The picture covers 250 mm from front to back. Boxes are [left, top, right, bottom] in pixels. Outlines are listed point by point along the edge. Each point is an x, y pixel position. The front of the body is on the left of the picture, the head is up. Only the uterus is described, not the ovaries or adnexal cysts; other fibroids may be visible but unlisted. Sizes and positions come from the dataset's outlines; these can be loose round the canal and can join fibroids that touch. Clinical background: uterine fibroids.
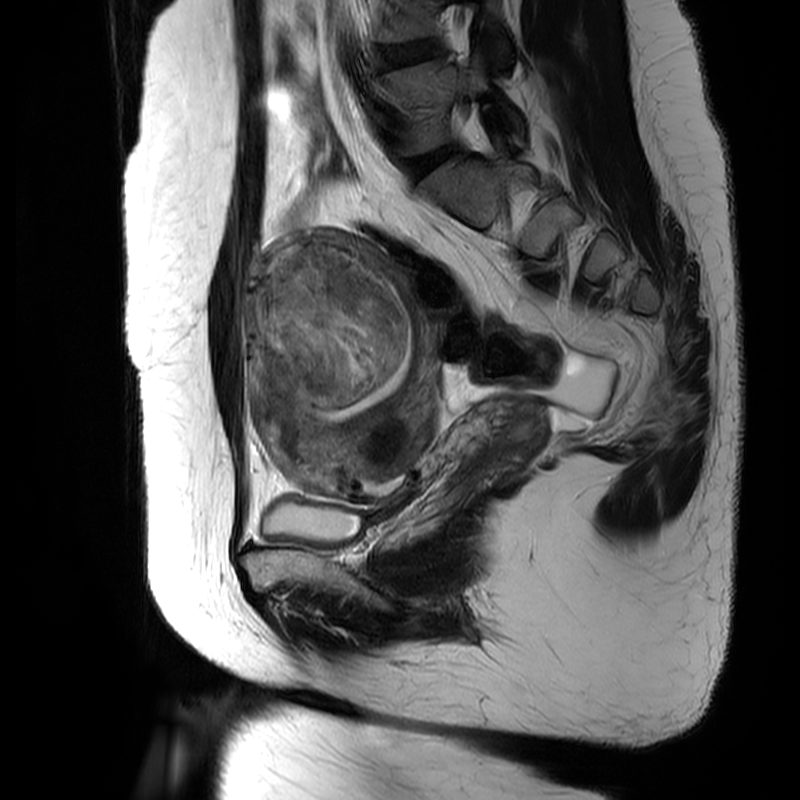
MRI of the female pelvis, sagittal T2 slice.
The slice passes through the endometrial canal. Two fibroids are recorded on this image. Fibroid 1: 53 x 44 mm, transmural (submucosal/subserosal). Fibroid 2: 17 x 13 mm, T2 hypointense to the myometrium. Fibroid 1 takes up nearly the full thickness of the myometrium, from endometrium to serosa.
On this image:
- Uterus with any fibroids: box [245, 225, 442, 503]
- Endometrial canal: outline 395,291 404,303 412,324 410,356 400,383 389,394 350,416 331,419 318,414 310,403 328,410 350,406 381,388 400,364 406,347 407,320
- Fibroid 1: box [253, 244, 406, 409]
- Fibroid 2: box [359, 421, 408, 465]